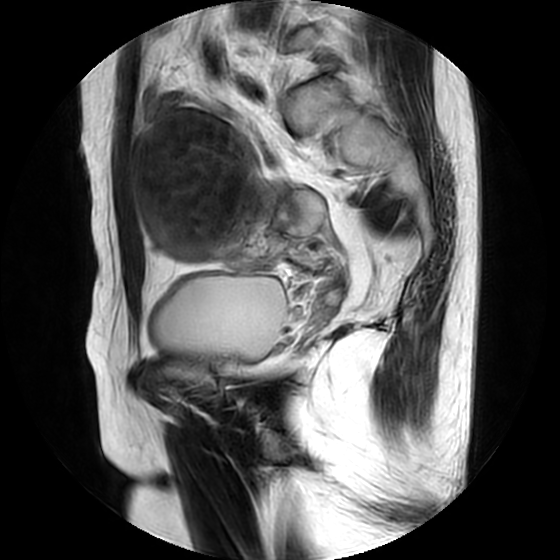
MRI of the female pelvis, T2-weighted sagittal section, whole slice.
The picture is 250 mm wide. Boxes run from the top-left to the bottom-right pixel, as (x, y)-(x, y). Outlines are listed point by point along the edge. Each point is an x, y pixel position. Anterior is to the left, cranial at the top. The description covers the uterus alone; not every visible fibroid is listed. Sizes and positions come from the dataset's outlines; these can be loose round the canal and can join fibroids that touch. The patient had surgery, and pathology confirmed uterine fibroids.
This image runs through the lateral part of the uterus, away from the endometrium. There is a 59 x 50 mm intramural/subserosal myoma. It bulges the serosal contour. It is hypointense to the myometrium on T2.